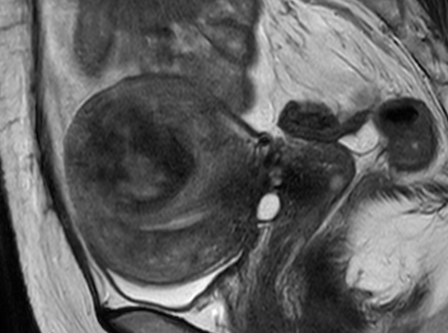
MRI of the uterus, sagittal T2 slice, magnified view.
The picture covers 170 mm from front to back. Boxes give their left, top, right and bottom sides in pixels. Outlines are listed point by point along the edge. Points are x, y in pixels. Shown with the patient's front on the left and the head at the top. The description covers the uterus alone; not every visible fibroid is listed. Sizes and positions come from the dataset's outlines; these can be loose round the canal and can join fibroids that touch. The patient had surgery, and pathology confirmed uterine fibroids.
Level: through the body of the uterus and its endometrium. There is a 45 x 40 mm intramural myoma in the posterior body just below the fundus. On T2 it is hypointense relative to the myometrium. There are nabothian cysts, up to 12 mm.
On this image:
- Uterus: box left=66, top=75, right=349, bottom=281
- Endometrial canal: outline (190, 213) (197, 213) (199, 214) (202, 213) (199, 219) (178, 228) (164, 228) (163, 227) (143, 228) (141, 227) (160, 225)
- Myoma: box left=85, top=99, right=194, bottom=213
- Nabothian cyst 1: box left=258, top=192, right=279, bottom=219
- Nabothian cyst 2: box left=331, top=174, right=341, bottom=189